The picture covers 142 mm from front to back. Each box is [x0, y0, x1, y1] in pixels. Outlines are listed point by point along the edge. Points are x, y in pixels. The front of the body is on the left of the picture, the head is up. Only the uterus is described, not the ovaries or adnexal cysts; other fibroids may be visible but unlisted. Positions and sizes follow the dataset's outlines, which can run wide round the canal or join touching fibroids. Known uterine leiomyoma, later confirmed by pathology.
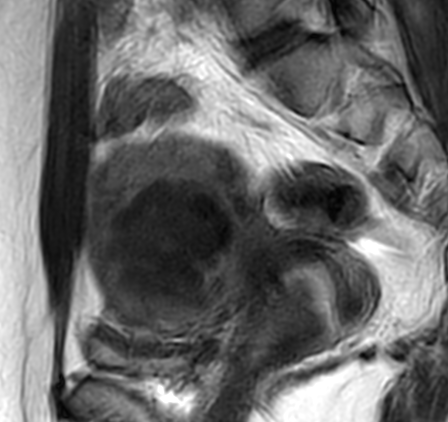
MRI of the pelvis, T2-weighted sagittal section, cropped.
The plane lies through the endocervical canal, with the endometrium out of plane. This slice shows at least three fibroids. Fibroid 1: 43 x 39 mm, T2 hypointense to the myometrium. Fibroid 2: 10 x 5 mm, intramural/subserosal. Fibroid 3: 8 x 5 mm, intramural.
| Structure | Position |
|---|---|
| uterus | box [88, 136, 369, 348] |
| endocervical canal | outline 302,263 318,263 324,266 334,284 334,302 339,329 332,335 325,334 326,319 311,307 314,301 311,287 307,283 290,286 281,278 287,270 |
| fibroid 1 | box [103, 177, 232, 306] |
| fibroid 2 | box [219, 151, 232, 180] |
| fibroid 3 | box [234, 198, 250, 218] |